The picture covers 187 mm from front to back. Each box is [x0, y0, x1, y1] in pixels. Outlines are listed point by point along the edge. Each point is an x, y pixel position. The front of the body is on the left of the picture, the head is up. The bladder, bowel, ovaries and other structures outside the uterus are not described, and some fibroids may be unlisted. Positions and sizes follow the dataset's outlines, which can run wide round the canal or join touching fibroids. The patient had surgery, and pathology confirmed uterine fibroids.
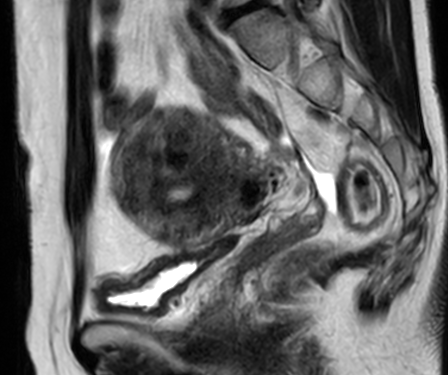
Pelvic MRI, T2-weighted sagittal image.
This image runs through the endometrial canal. Two fibroids are recorded on this image. Fibroid 1 at (249, 191): 1.3 x 0.9 cm, intramural, in the anterior body just above the isthmus. Fibroid 2 at (179, 160): 1.0 x 0.8 cm, intramural, in the posterior body. Both are T2 hypointense to the myometrium.